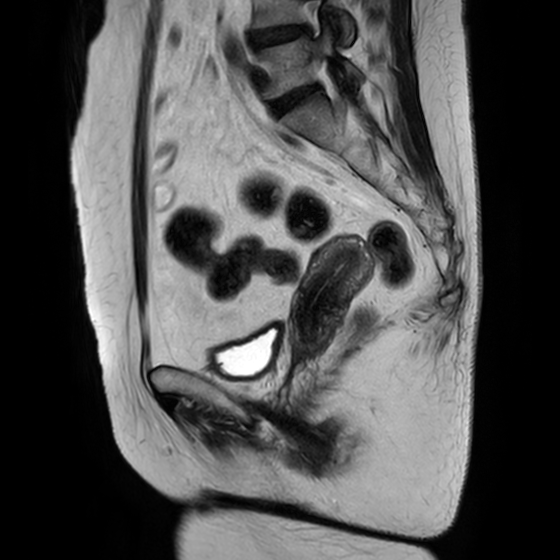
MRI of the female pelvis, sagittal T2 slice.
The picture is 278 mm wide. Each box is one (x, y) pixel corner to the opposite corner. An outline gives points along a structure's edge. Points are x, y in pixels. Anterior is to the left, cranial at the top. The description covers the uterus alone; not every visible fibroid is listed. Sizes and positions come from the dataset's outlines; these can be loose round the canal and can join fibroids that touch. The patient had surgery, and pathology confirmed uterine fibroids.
The plane lies through the myometrium, at the margin of the endometrial canal. An 8 x 6 mm intramural/subserosal myoma is seen in the anterior uterine body. It lies mostly within the myometrium and has a subserosal part.
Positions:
- Uterus: outline 338,234 356,234 368,244 374,262 372,278 346,307 327,314 322,336 307,346 298,339 290,313 293,293 311,253
- Endometrial canal (part 1): outline 344,262 345,262 345,263 339,269 339,270 334,275 333,275 336,271 337,268
- Endometrial canal (part 2): outline 328,279 328,281 318,293 315,300 311,305 317,294
- Myoma: box (311, 251) to (320, 264)